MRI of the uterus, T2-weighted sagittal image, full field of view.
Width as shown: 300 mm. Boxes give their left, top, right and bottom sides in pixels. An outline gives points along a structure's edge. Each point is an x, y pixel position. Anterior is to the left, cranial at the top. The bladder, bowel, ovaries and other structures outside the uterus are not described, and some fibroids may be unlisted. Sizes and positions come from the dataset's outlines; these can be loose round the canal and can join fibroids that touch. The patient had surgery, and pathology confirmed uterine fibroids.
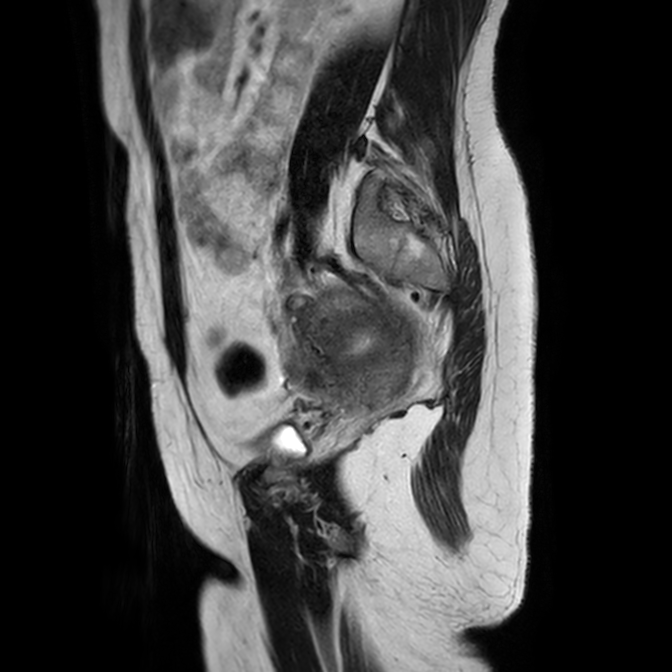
The slice passes through the endometrial canal.
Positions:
- Uterus: outline (330, 285) (387, 298) (408, 314) (420, 337) (411, 385) (387, 403) (350, 417) (307, 397) (279, 370) (277, 337) (283, 324) (306, 298)
- Endometrium: box left=343, top=333, right=374, bottom=353